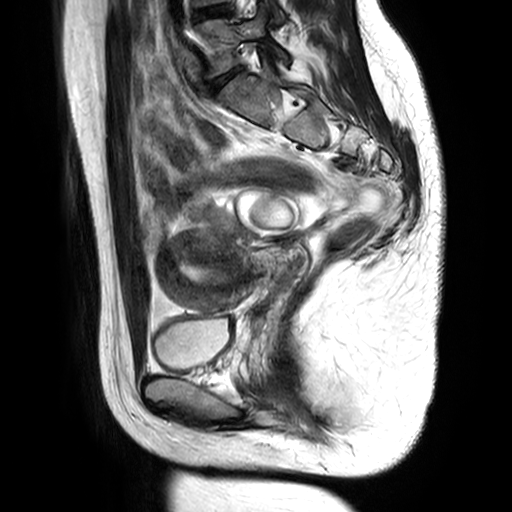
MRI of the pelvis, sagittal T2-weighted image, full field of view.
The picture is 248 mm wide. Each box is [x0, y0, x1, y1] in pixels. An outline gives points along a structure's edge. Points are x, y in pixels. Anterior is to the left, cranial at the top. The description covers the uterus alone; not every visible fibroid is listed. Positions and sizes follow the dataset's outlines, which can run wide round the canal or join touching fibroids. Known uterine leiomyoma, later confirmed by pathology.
This image runs through the body of the uterus and its endometrium.
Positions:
- Uterus with any fibroids: box [156, 228, 264, 312]
- Endometrial canal: box [180, 266, 228, 283]